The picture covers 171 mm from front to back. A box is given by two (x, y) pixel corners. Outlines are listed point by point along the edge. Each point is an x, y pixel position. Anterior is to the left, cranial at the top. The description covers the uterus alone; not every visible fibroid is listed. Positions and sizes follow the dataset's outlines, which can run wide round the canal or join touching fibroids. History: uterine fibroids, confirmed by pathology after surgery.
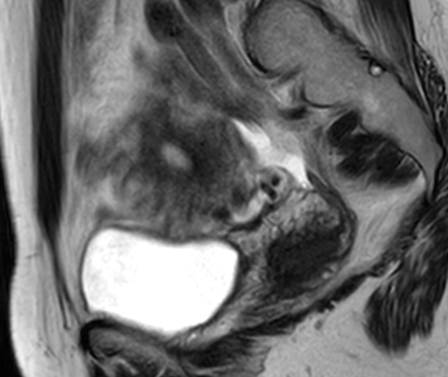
MRI of the uterus, T2-weighted sagittal section, cropped.
This image runs through the endometrial canal.
[{"name": "uterus with any fibroids (part 1)", "at": "box (108, 108)-(258, 227)"}, {"name": "uterus with any fibroids (part 2)", "at": "box (269, 225)-(336, 276)"}, {"name": "endometrium", "at": "box (161, 142)-(189, 170)"}]